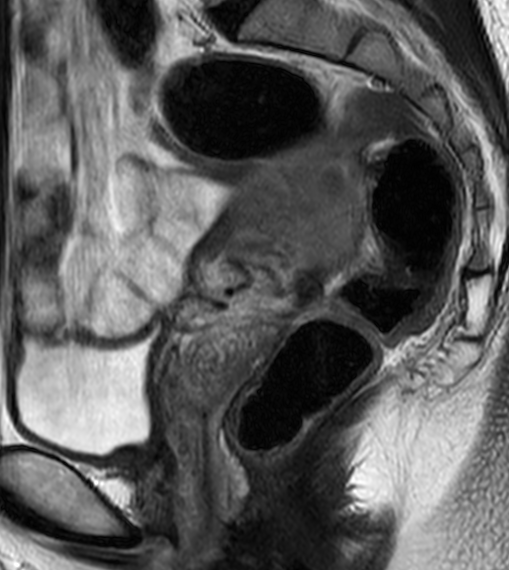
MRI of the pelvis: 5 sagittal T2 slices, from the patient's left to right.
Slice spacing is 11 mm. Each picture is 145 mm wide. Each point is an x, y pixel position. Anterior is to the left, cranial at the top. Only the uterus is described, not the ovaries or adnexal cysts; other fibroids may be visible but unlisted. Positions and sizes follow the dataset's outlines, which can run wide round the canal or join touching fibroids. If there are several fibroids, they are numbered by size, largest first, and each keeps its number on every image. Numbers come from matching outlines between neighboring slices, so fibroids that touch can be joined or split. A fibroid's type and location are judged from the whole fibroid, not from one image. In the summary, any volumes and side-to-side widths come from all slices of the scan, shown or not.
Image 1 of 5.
Level: through the left lateral part of the uterus, away from the endometrium.
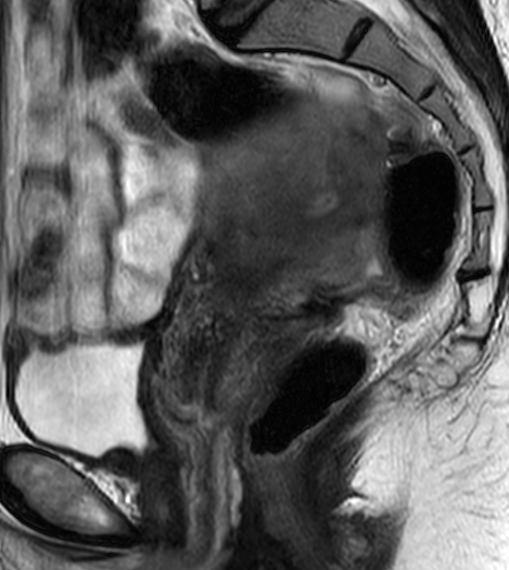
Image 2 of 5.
The plane lies through the endocervical canal and the edge of the endometrial canal.
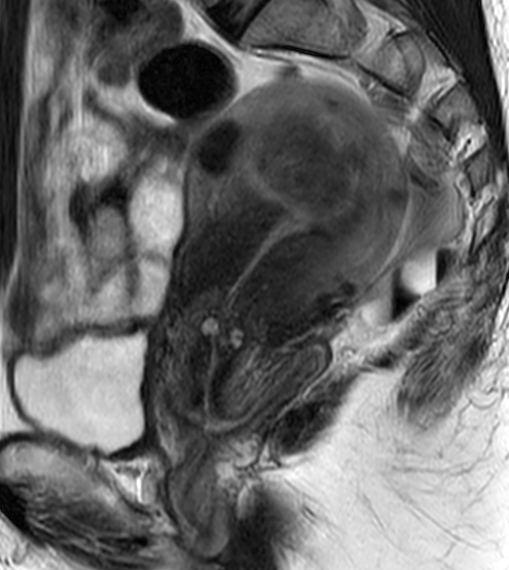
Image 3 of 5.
The plane lies along the endocervical canal and up the endometrial canal. Four leiomyomas are recorded on this image. Leiomyoma 1 at (309, 154): 3.6 x 3.2 cm, submucosal, T2 isointense to the myometrium. Leiomyoma 2 at (216, 149): 1.8 x 1.1 cm, intramural/subserosal, T2 hypointense to the myometrium. Leiomyoma 5 at (348, 290): 4 x 4 mm, intramural. Leiomyoma 6 at (394, 197): 4 x 4 mm, intramural. There are nabothian cysts, up to 6 mm.
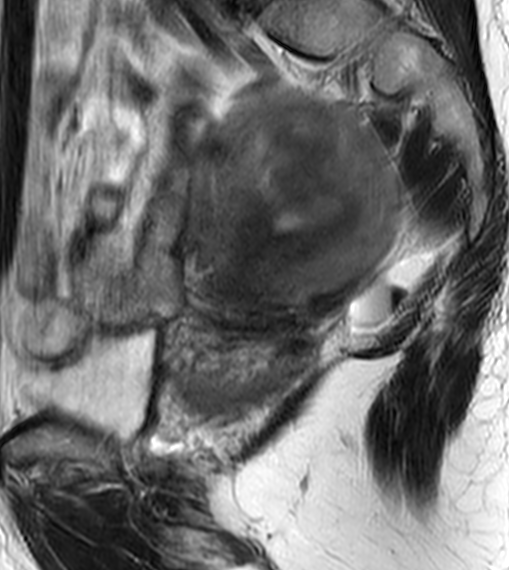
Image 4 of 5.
Level: through the endometrial canal. This slice shows at least two leiomyomas. Leiomyoma 1 at (305, 137): 2.7 x 2.0 cm. Leiomyoma 2 at (216, 153): 9 x 9 mm, intramural/subserosal.
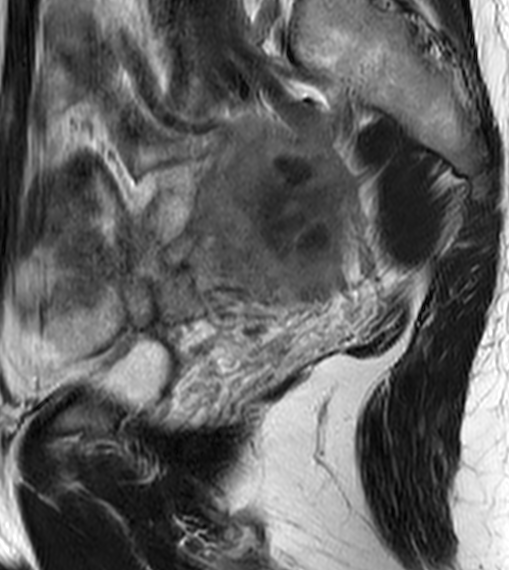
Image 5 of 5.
This image runs through the right lateral part of the uterus. Two leiomyomas are recorded on this image. Leiomyoma 3 at (317, 241): 1.1 x 1.0 cm, intramural. Leiomyoma 4 at (296, 171): 1.2 x 0.8 cm, intramural. Both are T2 hypointense to the myometrium.
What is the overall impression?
With any fibroids the uterus measures about 10.4 x 6.4 x 6.0 cm (two sagittal diameters x width) and 170 mL. There are at least seven leiomyomas. Leiomyoma 1, the largest (image 3): 3.6 x 3.2 x 2.2 cm, submucosal, T2 isointense to the myometrium. Leiomyoma 2 (image 3): 1.8 x 1.1 cm, intramural/subserosal, T2 hypointense to the myometrium. Leiomyoma 3 (image 5): 1.1 x 1.0 cm, intramural, T2 hypointense to the myometrium. Total leiomyoma volume is about 18 mL. Nabothian cysts are present, up to 6 mm. Pathology after surgery confirmed uterine fibroids.